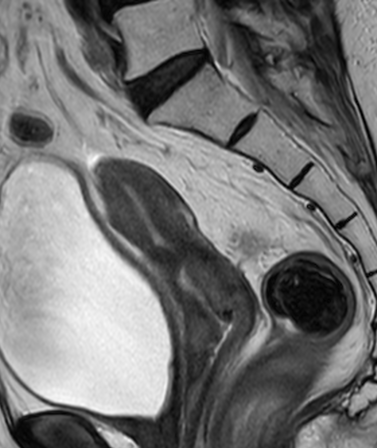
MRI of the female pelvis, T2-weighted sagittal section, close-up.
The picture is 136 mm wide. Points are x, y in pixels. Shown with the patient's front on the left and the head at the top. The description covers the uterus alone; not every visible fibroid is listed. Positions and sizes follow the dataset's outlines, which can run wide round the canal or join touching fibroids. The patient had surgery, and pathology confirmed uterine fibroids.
The slice passes through the endometrial and endocervical canals. The uterus lies anteverted. The uterus is 80 x 34 mm on this image, fibroids included. An intramural fibroid in the posterior body just above the isthmus measures 11 x 6 mm.
Myometrium: (205, 265).
Endocervical canal: (183, 280).
The endometrial canal lies at (158, 238).
The fibroid lies at (186, 230).